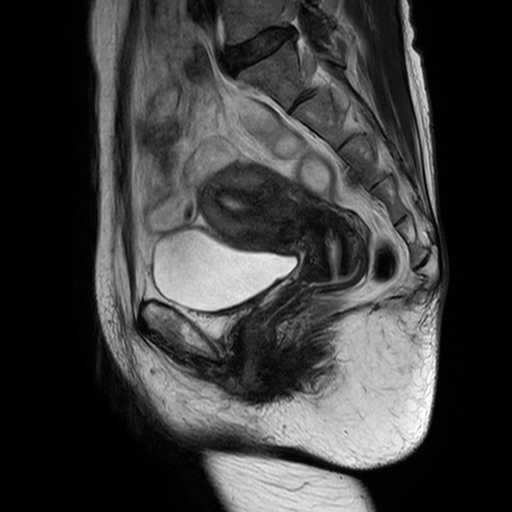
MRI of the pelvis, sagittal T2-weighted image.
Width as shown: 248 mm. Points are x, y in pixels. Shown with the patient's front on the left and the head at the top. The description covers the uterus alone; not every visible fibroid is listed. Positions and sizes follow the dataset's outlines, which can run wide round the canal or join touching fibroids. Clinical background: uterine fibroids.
Level: through the endometrial and endocervical canals. The uterus is anteverted. This slice shows at least two fibroids. Fibroid 1: 13 x 10 mm, intramural, low in the anterior body, near the isthmus. Fibroid 2: 12 x 7 mm, intramural, in the anterior body.
The myometrium lies at (273, 200).
The endocervical canal is seen at (333, 243).
The endometrium is seen at (229, 201).
Fibroid 1 lies at (286, 235).
Fibroid 2 lies at (248, 236).